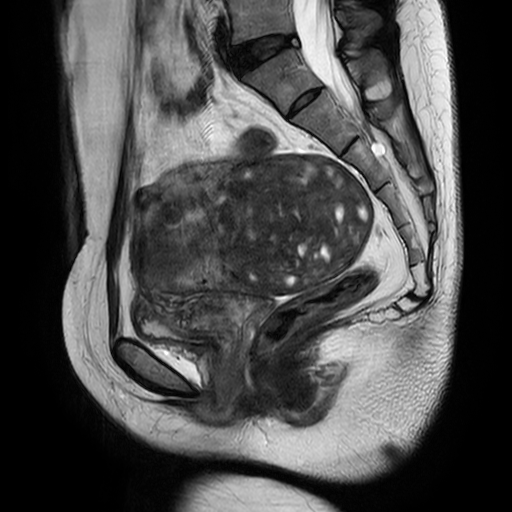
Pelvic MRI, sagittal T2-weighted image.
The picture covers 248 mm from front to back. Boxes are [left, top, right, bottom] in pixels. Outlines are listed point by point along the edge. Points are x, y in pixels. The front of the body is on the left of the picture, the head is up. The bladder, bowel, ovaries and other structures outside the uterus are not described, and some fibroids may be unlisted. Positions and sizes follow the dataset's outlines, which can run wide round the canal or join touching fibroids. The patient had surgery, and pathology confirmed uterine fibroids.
This image runs through the myometrium, at the margin of the endometrial canal. Two leiomyomas are recorded on this image. Leiomyoma 1 at (289, 223): 7.7 x 7.0 cm, subserosal. Leiomyoma 2 at (172, 215): 1.1 x 1.0 cm, intramural, T2 hypointense to the myometrium.